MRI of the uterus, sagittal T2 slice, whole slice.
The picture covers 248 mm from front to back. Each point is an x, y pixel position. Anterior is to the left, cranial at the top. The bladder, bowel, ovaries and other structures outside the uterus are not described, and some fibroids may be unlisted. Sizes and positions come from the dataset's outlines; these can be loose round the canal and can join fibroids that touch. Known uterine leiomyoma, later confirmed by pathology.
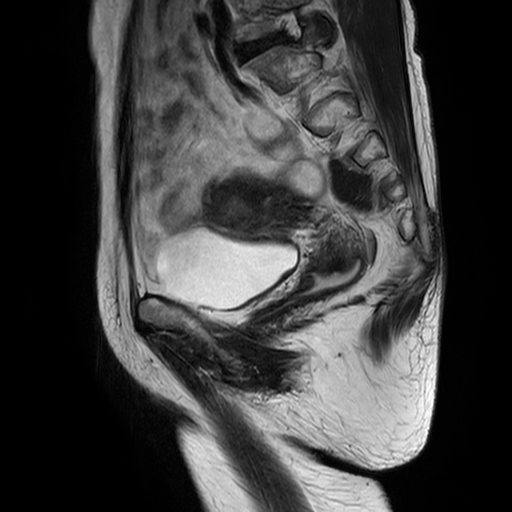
The slice passes through the lateral part of the uterus.
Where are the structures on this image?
Myometrium: (239, 202).